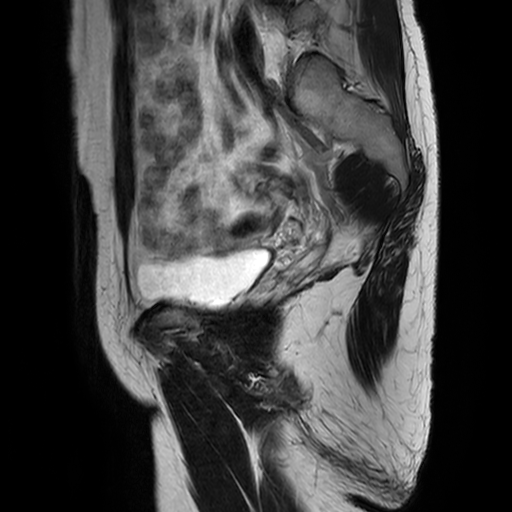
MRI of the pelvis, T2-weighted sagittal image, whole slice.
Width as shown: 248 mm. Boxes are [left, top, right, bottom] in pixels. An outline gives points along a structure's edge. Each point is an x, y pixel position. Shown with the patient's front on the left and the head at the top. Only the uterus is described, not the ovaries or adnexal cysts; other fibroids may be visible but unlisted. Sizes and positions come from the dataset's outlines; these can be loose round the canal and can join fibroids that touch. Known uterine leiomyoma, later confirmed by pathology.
Findings: The slice passes through a fibroid, away from the endometrium. There is a 16 x 11 mm fibroid. It is T2 hypointense to the myometrium.
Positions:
- Fibroid: box [232, 213, 262, 236]
Impression: Uterine fibroid, 16 x 11 mm in this plane.